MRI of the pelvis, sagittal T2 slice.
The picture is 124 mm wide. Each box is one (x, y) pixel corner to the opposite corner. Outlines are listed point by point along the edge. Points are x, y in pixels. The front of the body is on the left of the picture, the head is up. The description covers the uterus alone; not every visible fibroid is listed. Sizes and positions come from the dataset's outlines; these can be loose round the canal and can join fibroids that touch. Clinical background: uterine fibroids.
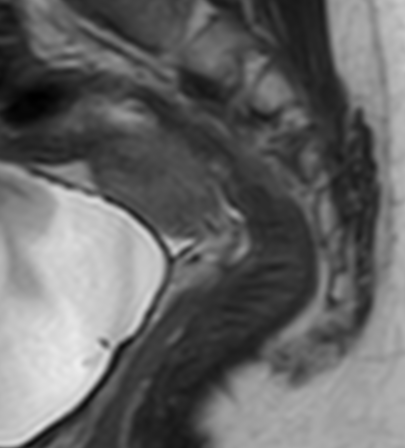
Level: through the lateral part of the uterus.
The uterus lies at outline 117,134 146,134 188,151 213,188 213,218 198,230 171,230 97,183 92,154.